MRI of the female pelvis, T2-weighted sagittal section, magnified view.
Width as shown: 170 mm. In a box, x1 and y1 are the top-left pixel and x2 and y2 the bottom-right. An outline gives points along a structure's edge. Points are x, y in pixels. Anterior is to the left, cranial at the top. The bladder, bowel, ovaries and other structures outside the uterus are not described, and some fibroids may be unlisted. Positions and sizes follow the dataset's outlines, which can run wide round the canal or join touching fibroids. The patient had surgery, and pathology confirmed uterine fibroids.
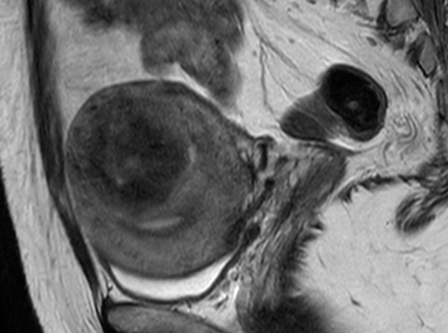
Findings: The plane lies through the endometrial canal. An intramural leiomyoma at the posterior fundus measures 4.2 x 3.8 cm. It is hypointense to the myometrium on T2.
Structures:
- Whole uterus (part 1): outline 135,83 185,84 257,143 258,182 250,215 220,256 190,272 145,274 103,255 88,237 76,205 69,164 74,120 107,88
- Whole uterus (part 2): outline 328,159 335,159 340,164 340,173 317,199 307,205 295,206 293,197 311,168
- Endometrial canal: box x1=140 y1=218 x2=178 y2=228
- Leiomyoma: outline 117,103 149,108 186,146 185,168 163,200 112,206 92,183 85,146 99,112
Impression: Intramural uterine leiomyoma, 4.2 x 3.8 cm in this plane.